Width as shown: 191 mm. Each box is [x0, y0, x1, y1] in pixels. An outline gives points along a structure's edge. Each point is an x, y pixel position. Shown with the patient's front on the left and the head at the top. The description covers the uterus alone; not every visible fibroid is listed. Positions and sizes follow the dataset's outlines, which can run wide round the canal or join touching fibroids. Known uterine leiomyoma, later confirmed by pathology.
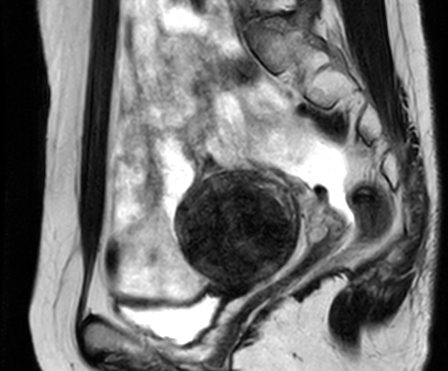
MRI of the uterus, T2-weighted sagittal section.
Findings: The plane lies through the lateral part of the uterus. A 45 x 42 mm intramural/subserosal fibroid is seen. It lies mostly within the myometrium and has a subserosal part. It is T2 hypointense to the myometrium.
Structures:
- Uterus with any fibroids: outline 242,170 263,171 282,181 297,200 300,233 296,251 271,275 223,282 203,276 184,258 173,211 193,186
- Fibroid: outline 226,179 261,188 286,210 285,246 258,270 231,275 212,269 190,249 186,223 191,210 212,186
Impression: Intramural/subserosal uterine fibroid, 45 x 42 mm in this plane.